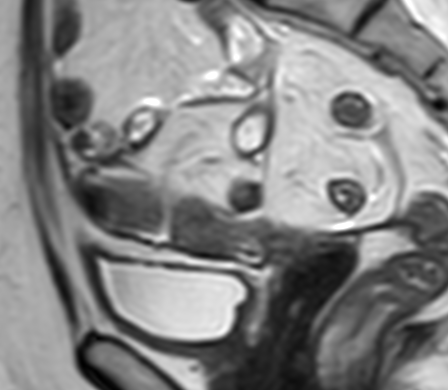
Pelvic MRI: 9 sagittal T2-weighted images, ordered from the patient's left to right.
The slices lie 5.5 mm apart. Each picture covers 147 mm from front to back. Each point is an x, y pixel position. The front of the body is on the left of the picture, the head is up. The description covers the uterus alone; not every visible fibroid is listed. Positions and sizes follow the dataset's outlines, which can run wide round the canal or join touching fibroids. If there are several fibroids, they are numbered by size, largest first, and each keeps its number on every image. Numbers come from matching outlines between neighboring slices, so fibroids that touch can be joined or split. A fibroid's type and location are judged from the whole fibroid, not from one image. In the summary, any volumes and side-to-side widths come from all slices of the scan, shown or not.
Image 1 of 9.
This image runs through the left lateral part of the uterus.
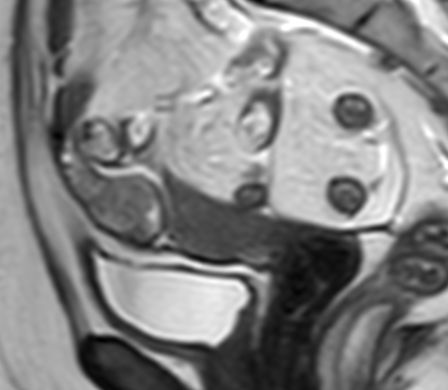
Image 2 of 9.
Level: through the endocervical canal, with the endometrium out of plane.
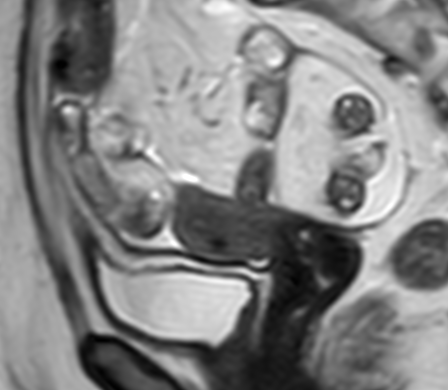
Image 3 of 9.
Level: through the endocervical canal and the edge of the endometrial canal. A 7 x 5 mm myoma is seen at (219, 244).
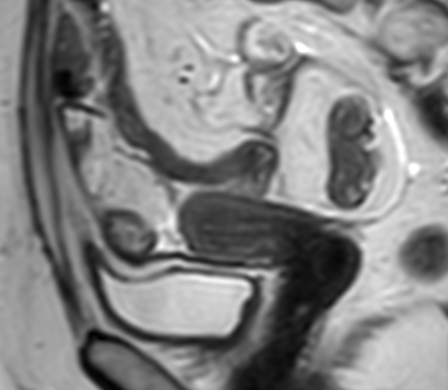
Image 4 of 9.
This image runs through the endometrial canal. There is a 6 x 3 mm myoma at (216, 242).
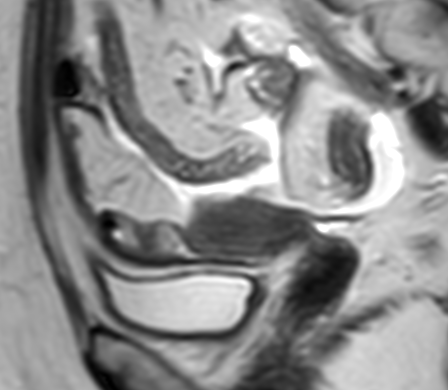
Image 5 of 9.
The slice passes through the edge of the endometrial canal.
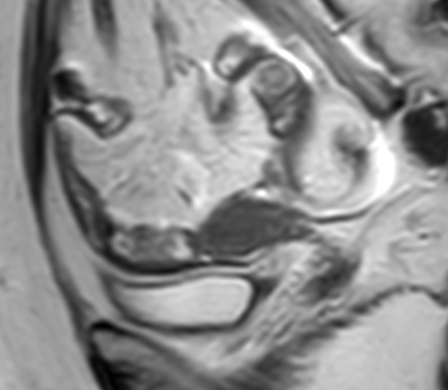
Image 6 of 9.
Level: through the right lateral part of the uterus.
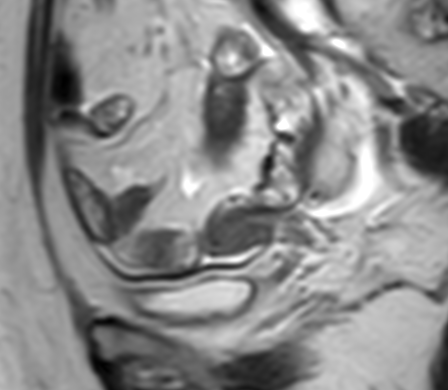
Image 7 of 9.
The slice passes through the right lateral part of the uterus.
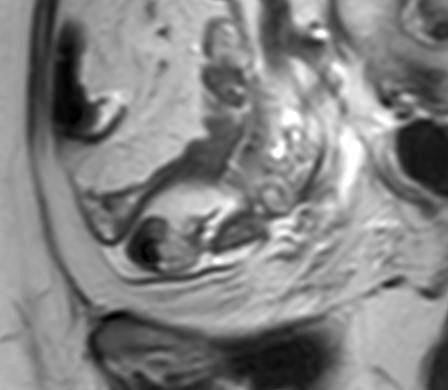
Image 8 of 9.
This image runs through the right lateral part of the uterus, away from the endometrium.
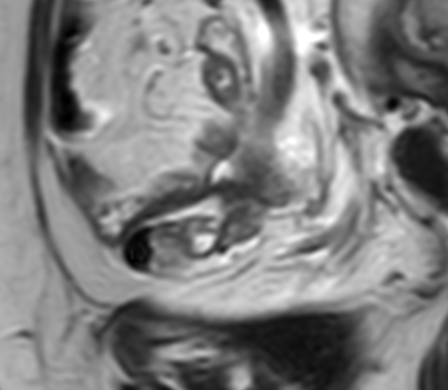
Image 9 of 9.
The plane lies through the right lateral part of the uterus, away from the endometrium.
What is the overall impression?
The uterus lies anteverted. A single myoma is recorded. The myoma (image 3): 7 x 5 mm. Pathology after surgery confirmed uterine fibroids.